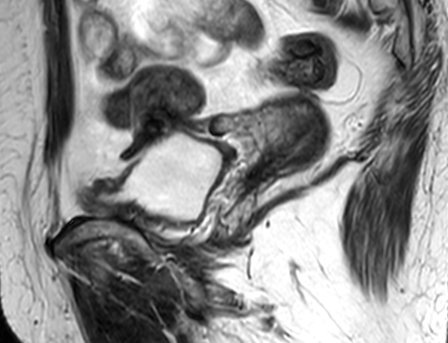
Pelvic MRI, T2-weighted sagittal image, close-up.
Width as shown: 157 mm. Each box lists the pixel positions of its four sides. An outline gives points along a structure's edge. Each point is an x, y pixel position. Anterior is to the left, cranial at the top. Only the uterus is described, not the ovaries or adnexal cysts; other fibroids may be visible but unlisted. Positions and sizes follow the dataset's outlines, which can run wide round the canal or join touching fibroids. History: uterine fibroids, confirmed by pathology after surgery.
The plane lies through the lateral part of the uterus. There is a 19 x 16 mm leiomyoma. It is of intermediate signal on T2.
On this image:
- Uterus with any fibroids: outline (284, 93) (309, 96) (323, 107) (327, 118) (327, 136) (323, 145) (312, 159) (302, 163) (274, 161) (263, 147) (264, 132) (258, 119) (259, 111) (270, 97)
- Leiomyoma: outline (266, 110) (298, 110) (306, 112) (312, 116) (313, 126) (292, 148) (277, 151) (267, 139) (267, 125) (262, 116)